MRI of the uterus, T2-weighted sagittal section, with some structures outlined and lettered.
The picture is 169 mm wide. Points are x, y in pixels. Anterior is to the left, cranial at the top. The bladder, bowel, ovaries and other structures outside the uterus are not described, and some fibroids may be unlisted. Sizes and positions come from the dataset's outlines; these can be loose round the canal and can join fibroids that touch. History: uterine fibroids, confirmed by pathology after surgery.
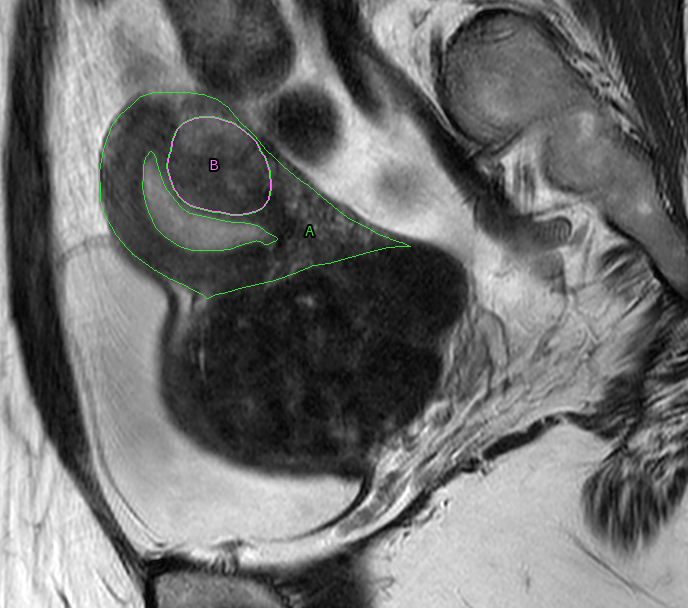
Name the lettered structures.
A: myometrium
B: myoma 2
The slice passes through the body of the uterus and its endometrium. At least two myomas are seen. Myoma 1 at (318, 365): 74 x 53 mm, in the anterior body and isthmus, T2 hypointense to the myometrium. Myoma 2 at (214, 165): 29 x 23 mm, in the posterior body just below the fundus, T2 isointense to the myometrium.